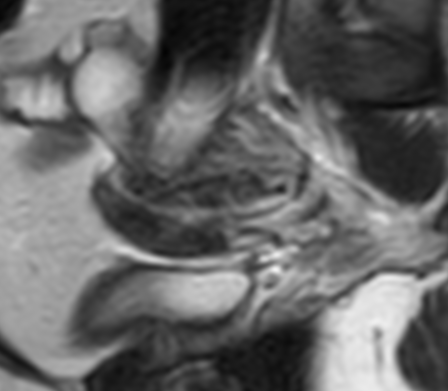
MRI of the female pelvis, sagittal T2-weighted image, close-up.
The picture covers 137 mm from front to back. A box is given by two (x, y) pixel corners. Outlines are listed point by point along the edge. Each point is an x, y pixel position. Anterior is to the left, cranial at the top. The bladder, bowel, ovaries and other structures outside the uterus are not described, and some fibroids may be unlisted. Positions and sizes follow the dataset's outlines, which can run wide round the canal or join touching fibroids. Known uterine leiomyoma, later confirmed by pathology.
This image runs through the lateral part of the uterus.
On this image:
- Uterus with any fibroids: outline (205, 163) (252, 176) (252, 200) (242, 222) (215, 252) (168, 254) (136, 247) (116, 232) (94, 193) (112, 171) (163, 181)